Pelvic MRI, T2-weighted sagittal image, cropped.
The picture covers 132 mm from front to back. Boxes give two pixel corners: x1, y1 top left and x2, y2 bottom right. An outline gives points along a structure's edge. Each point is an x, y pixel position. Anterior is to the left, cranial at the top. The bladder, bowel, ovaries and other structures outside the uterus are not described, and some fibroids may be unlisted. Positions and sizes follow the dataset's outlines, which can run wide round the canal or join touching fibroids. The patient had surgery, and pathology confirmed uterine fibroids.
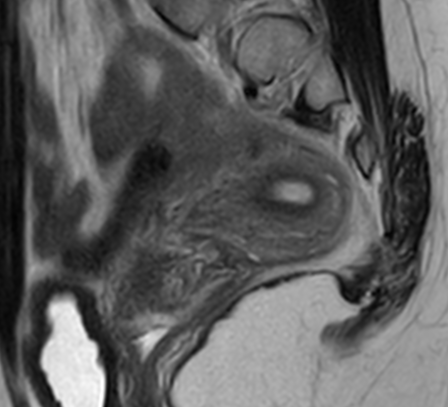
This image runs through the body of the uterus and its endometrium.
The whole uterus lies at box x1=103 y1=125 x2=351 y2=321.
The endometrium is seen at box x1=269 y1=182 x2=309 y2=203.